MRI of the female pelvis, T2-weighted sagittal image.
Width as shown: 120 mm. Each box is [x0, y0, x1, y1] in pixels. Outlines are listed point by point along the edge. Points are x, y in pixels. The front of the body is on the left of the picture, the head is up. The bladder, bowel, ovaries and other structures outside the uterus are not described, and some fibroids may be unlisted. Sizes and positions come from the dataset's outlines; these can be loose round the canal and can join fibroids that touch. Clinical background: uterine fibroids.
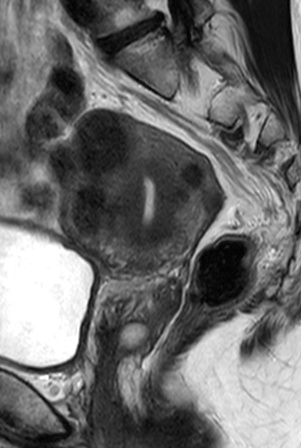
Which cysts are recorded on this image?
A 1.3 cm nabothian cyst is seen.
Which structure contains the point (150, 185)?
Endometrial canal.
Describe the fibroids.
This slice shows at least four fibroids. Fibroid 1 at (100, 139): 3.6 x 2.5 cm, intramural/subserosal, in the anterior fundus, T2 hypointense to the myometrium. Fibroid 2 at (89, 203): 2.1 x 1.3 cm, intramural, in the anterior body, T2 hypointense to the myometrium. Fibroid 3 at (194, 174): 1.0 x 0.9 cm, intramural, at the posterior fundus, T2 hypointense to the myometrium. Fibroid 4 at (213, 197): 9 x 7 mm, intramural/subserosal, in the posterior body just below the fundus. Fibroid 1 lies mostly within the myometrium and has a subserosal part.
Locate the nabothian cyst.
Box [117, 322, 147, 347].
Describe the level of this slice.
This image runs through the endometrial canal.